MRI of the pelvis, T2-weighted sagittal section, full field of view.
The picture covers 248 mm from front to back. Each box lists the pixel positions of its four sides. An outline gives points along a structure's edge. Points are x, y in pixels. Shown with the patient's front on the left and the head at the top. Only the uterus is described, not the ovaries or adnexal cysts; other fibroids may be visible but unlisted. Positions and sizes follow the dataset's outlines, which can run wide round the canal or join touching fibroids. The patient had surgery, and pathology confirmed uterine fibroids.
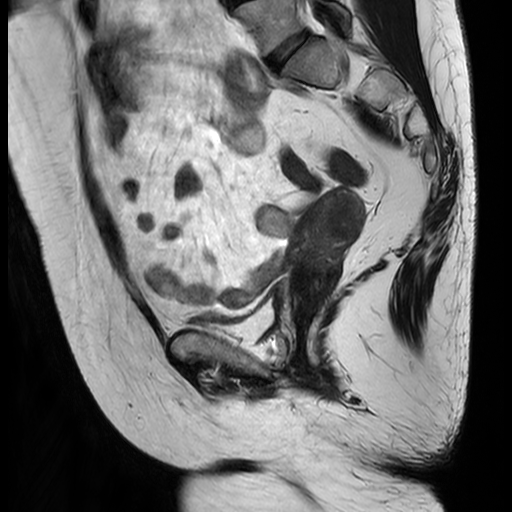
This image runs through the myometrium beside the endometrial canal.
Structures:
- Whole uterus: box left=287, top=186, right=366, bottom=314